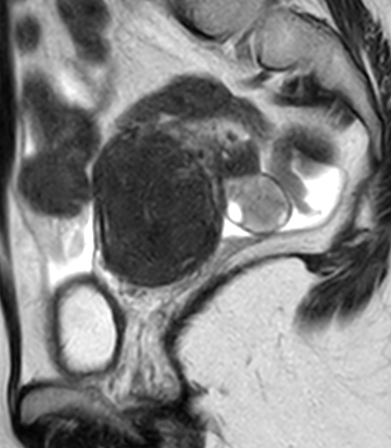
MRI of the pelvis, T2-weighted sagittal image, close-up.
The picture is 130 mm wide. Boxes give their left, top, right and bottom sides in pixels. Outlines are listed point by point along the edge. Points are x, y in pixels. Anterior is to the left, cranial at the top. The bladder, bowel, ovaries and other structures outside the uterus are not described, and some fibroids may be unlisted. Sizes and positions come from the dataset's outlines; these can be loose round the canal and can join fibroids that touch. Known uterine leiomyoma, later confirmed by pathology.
The slice passes through the lateral part of the uterus. At least two fibroids are seen. Fibroid 1: 52 x 44 mm. Fibroid 2: 12 x 12 mm, intramural/subserosal. Both are hypointense to the myometrium on T2.
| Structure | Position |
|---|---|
| whole uterus | box left=95, top=99, right=268, bottom=284 |
| fibroid 1 | box left=95, top=129, right=218, bottom=284 |
| fibroid 2 | box left=229, top=141, right=261, bottom=175 |